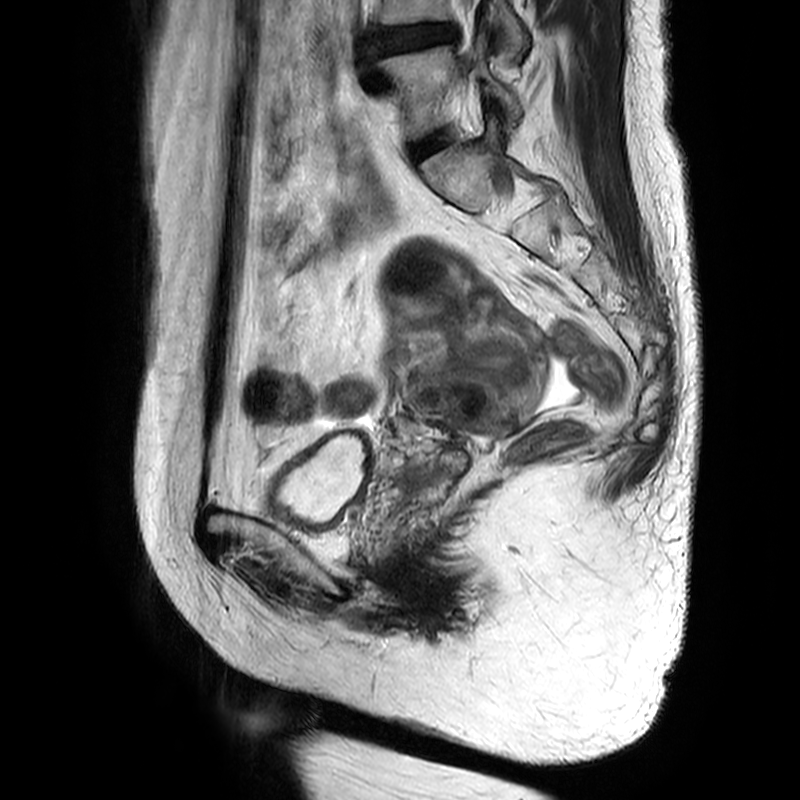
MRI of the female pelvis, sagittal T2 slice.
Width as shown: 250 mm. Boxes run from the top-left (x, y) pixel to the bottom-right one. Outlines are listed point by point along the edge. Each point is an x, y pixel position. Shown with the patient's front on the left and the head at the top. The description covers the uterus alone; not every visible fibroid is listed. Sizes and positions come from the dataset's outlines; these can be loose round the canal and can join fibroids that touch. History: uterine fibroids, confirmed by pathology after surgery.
Level: through the edge of the endometrial canal. At least three myomas are seen. Myoma 1 at (419, 274): 20 x 12 mm, in the anterior uterine body, T2 hypointense to the myometrium. Myoma 2 at (473, 398): 12 x 10 mm, intramural, in the posterior uterine body, T2 hypointense to the myometrium. Myoma 3 at (429, 397): 7 x 7 mm, intramural.